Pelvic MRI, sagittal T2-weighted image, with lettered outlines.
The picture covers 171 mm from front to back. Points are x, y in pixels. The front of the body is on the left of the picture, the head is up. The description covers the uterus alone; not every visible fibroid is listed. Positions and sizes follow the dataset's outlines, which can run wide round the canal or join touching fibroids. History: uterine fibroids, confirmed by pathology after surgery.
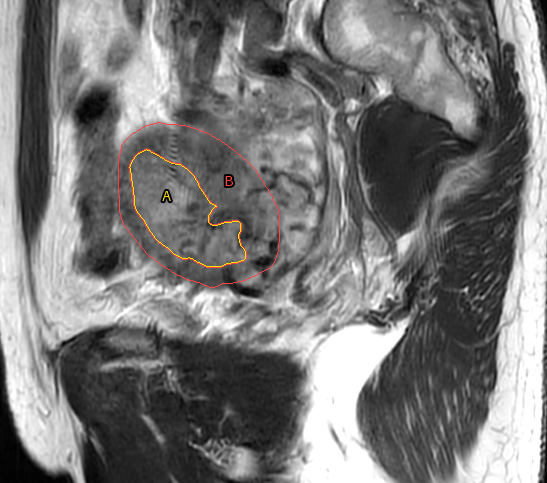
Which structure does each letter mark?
A: myoma
B: myometrium
The plane lies through the lateral part of the uterus. A 4.7 x 2.3 cm myoma is seen.